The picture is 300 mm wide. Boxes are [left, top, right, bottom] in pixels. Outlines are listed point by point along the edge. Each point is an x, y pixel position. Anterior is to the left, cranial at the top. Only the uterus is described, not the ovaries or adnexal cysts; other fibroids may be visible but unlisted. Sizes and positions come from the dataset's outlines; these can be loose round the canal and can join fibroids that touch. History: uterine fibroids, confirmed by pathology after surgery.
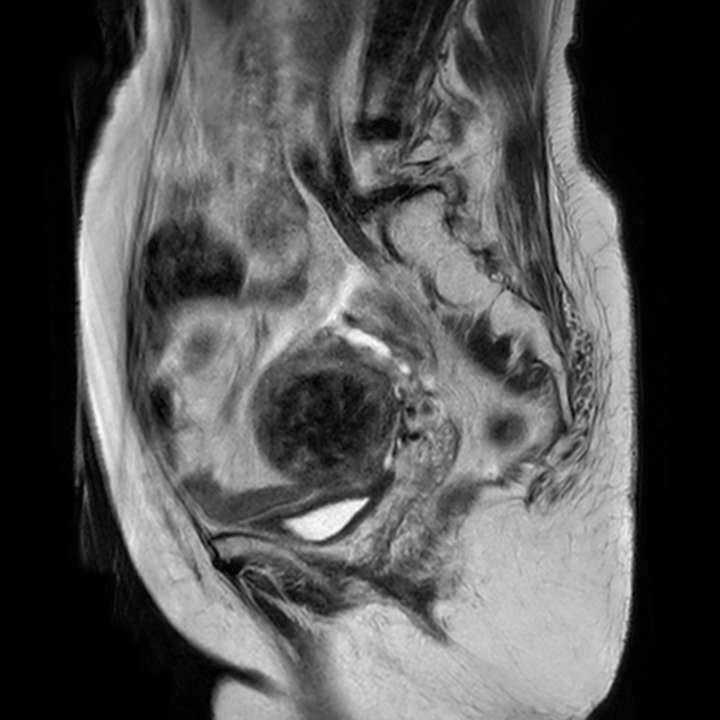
MRI of the uterus, T2-weighted sagittal image, full field of view.
This image runs through the lateral part of the uterus, away from the endometrium. A 54 x 47 mm fibroid is seen. It is T2 hypointense to the myometrium.
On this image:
- Uterus: outline 321,335 342,335 373,351 401,408 395,455 377,475 349,491 311,489 271,467 250,426 251,397 265,373 291,349
- Fibroid: outline 308,372 346,374 380,415 380,441 365,452 362,463 313,481 275,465 255,427 260,406